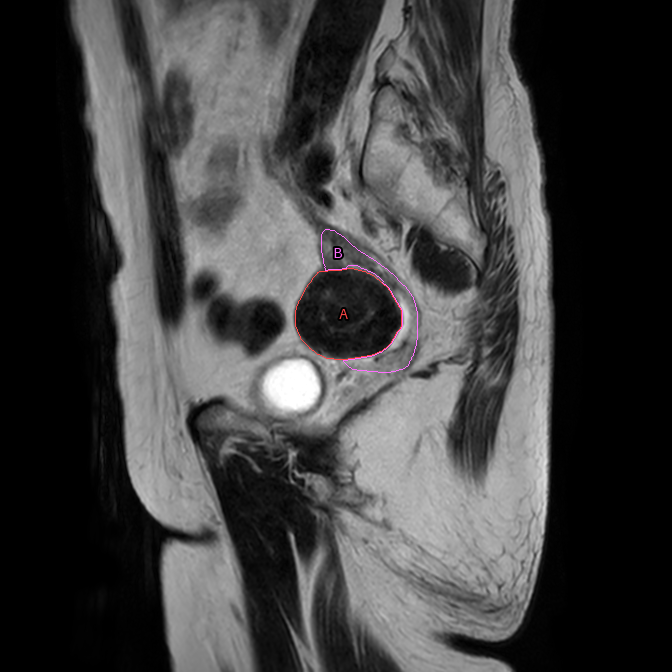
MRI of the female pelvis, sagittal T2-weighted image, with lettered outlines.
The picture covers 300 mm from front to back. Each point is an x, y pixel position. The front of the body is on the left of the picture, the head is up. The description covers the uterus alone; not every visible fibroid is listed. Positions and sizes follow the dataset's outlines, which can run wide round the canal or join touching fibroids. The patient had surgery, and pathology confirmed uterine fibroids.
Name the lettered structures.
A: myoma
B: myometrium
The slice passes through the myometrium, at the margin of the endometrial canal. A 4.8 x 4.2 cm myoma is seen in the anterior isthmus. On T2 it is hypointense relative to the myometrium.